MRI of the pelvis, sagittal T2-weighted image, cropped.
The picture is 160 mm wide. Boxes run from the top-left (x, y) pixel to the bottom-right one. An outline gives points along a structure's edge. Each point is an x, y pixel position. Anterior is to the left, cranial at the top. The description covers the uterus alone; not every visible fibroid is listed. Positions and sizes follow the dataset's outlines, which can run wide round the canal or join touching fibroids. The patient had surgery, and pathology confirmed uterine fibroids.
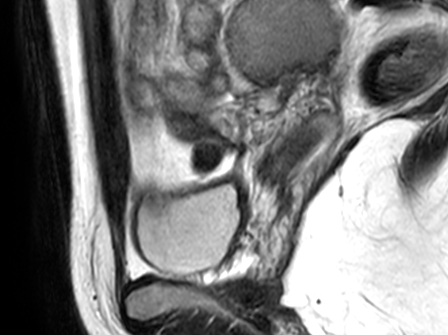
Level: through the lateral part of the uterus, away from the endometrium. There is a 13 x 11 mm subserosal leiomyoma. It is mostly exophytic. It is hypointense to the myometrium on T2.
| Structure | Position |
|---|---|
| uterus with any fibroids (part 1) | outline 171,108 195,115 229,142 229,148 221,152 221,159 209,172 196,172 194,168 196,145 192,141 183,141 167,125 167,110 |
| uterus with any fibroids (part 2) | outline 322,114 326,117 326,131 317,146 294,167 276,172 271,171 271,164 280,144 305,123 |
| leiomyoma | outline 198,142 210,142 221,149 221,159 209,172 198,173 194,168 194,153 |